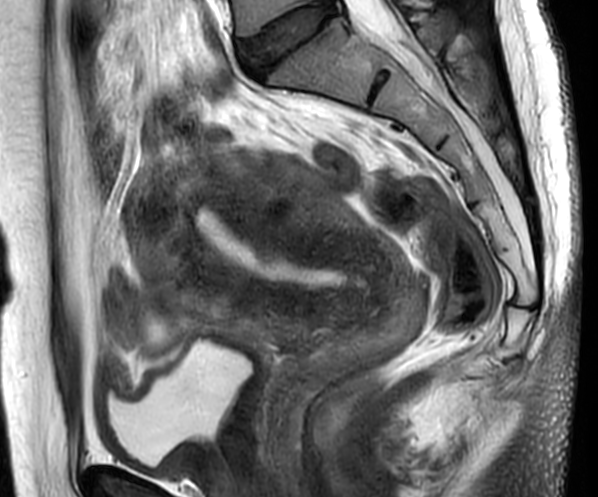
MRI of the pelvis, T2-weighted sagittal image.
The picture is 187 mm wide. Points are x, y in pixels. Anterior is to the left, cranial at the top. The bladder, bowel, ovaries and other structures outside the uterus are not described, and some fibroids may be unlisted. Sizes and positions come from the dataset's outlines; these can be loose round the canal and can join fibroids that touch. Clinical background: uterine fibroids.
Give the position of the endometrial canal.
(217, 234).
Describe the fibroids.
Three myomas are recorded on this image. Myoma 1 at (147, 210): 22 x 18 mm, intramural/subserosal, at the fundus. Myoma 2 at (276, 320): 15 x 14 mm, intramural, low in the anterior body, near the isthmus, T2 isointense to the myometrium. Myoma 3 at (281, 208): 10 x 8 mm, intramural, in the posterior body, T2 hypointense to the myometrium. Myoma 1 lies mostly within the myometrium and has a subserosal part.
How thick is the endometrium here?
Endometrial thickness is about 6 mm here.
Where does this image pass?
Level: through the endometrial canal.